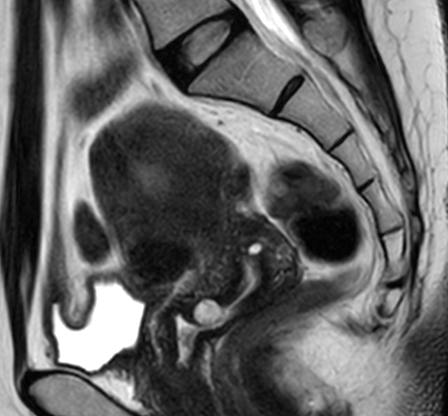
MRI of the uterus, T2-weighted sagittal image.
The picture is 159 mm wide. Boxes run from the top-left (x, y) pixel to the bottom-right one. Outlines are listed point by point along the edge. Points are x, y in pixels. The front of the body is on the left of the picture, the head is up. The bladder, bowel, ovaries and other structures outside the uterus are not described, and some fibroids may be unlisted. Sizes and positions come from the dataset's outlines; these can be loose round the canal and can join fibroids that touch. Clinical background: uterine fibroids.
Level: through the endometrial and endocervical canals. The uterus lies anteverted. Size of the uterus in this plane: 89 x 62 mm, myomas included. A 23 x 17 mm intramural/subserosal myoma is seen low in the anterior body, near the isthmus. On T2 it is hypointense relative to the myometrium. There are nabothian cysts, up to 10 mm.
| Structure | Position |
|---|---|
| whole uterus | outline 147,105 187,114 234,144 257,213 280,227 300,254 303,273 285,294 198,326 184,310 184,297 201,272 197,266 188,265 163,285 127,276 95,195 89,156 105,126 |
| endocervical canal | outline 243,262 254,264 258,268 261,278 257,282 257,286 233,307 232,317 220,319 225,308 241,287 244,278 |
| endometrial canal | outline 135,163 163,167 167,174 167,188 162,193 147,191 |
| myoma | outline 135,237 172,240 186,247 188,262 183,273 170,282 151,280 138,273 130,251 130,241 |
| nabothian cyst 1 | box (194, 301) to (221, 325) |
| nabothian cyst 2 | box (250, 244) to (261, 254) |